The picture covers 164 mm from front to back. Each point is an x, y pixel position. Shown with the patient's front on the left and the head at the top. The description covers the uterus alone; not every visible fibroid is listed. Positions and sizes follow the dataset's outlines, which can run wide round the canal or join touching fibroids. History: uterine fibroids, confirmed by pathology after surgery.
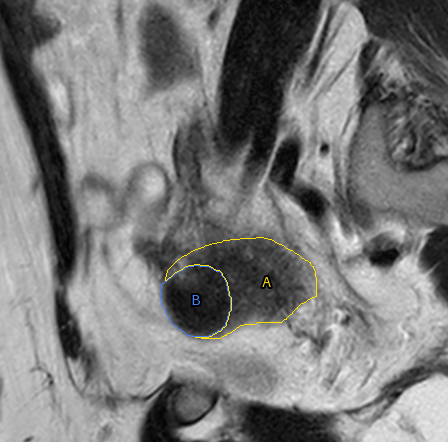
Pelvic MRI, T2-weighted sagittal image, with some structures outlined and lettered.
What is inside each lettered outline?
A: myometrium
B: fibroid
The plane lies through the lateral part of the uterus, away from the endometrium. An intramural/subserosal fibroid at (197, 300) measures 28 x 26 mm. It lies mostly within the myometrium and has a subserosal part.